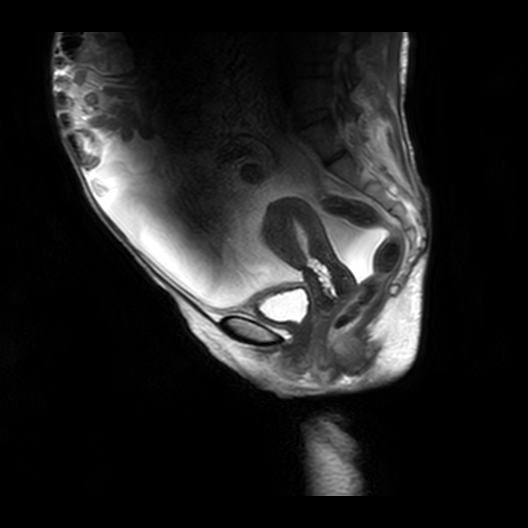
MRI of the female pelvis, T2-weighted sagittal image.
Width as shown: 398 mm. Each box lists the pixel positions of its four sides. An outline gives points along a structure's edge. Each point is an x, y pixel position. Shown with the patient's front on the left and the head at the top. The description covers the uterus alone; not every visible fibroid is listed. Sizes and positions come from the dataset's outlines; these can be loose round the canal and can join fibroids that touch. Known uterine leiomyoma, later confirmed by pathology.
The plane lies through the endometrial and endocervical canals. The uterus is 94 x 49 mm on this image.
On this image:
- Whole uterus: outline (281, 197) (298, 197) (313, 208) (336, 257) (353, 276) (354, 286) (328, 311) (317, 304) (303, 274) (275, 255) (263, 239) (263, 219) (269, 203)
- Endometrial and endocervical canal: outline (293, 216) (307, 234) (309, 255) (324, 264) (329, 270) (331, 274) (330, 282) (333, 283) (336, 293) (338, 294) (338, 296) (335, 298) (330, 298) (322, 292) (321, 283) (317, 280) (318, 275) (309, 267) (306, 267) (306, 259) (299, 249) (295, 238)